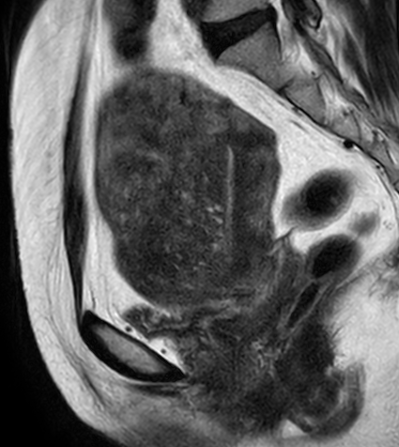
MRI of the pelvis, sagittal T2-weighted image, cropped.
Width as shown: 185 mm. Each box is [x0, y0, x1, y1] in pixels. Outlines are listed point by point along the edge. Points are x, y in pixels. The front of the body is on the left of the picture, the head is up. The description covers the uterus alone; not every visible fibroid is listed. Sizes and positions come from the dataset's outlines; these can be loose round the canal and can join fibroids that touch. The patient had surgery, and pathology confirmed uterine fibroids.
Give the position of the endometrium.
Box [226, 147, 232, 229].
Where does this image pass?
The slice passes through the body of the uterus and its endometrium.
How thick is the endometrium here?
The endometrium is about 3 mm thick on this image.
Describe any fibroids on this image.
At least five fibroids are seen. Fibroid 1 at (165, 248): 39 x 28 mm, in the anterior body just above the isthmus. Fibroid 2 at (131, 182): 35 x 29 mm, intramural, in the anterior uterine body, T2 isointense to the myometrium. Fibroid 3 at (196, 185): 29 x 26 mm, in the anterior uterine body, T2 isointense to the myometrium. Fibroid 4 at (139, 101): 25 x 19 mm, intramural, T2 isointense to the myometrium. Fibroid 5 at (209, 118): 19 x 14 mm, intramural, at the fundus. This slice cuts fibroid 1 off-center.